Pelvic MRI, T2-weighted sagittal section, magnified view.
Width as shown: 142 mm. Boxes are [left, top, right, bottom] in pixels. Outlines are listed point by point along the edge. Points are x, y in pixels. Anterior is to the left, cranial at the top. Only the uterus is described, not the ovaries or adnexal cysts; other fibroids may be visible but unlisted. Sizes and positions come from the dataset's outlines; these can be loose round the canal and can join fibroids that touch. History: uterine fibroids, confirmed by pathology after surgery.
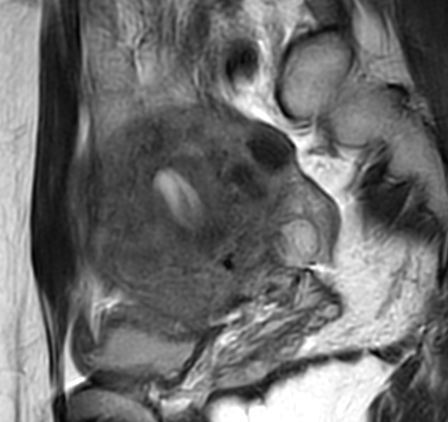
Level: through the body of the uterus and its endometrium. At least three myomas are seen. Myoma 1 at (269, 147): 18 x 14 mm, intramural/subserosal, in the posterior uterine body, T2 hypointense to the myometrium. Myoma 2 at (243, 175): 14 x 9 mm, intramural, in the posterior body, T2 hypointense to the myometrium. Myoma 3 at (153, 141): 8 x 6 mm, intramural. Myoma 1 lies mostly within the myometrium and has a subserosal part.